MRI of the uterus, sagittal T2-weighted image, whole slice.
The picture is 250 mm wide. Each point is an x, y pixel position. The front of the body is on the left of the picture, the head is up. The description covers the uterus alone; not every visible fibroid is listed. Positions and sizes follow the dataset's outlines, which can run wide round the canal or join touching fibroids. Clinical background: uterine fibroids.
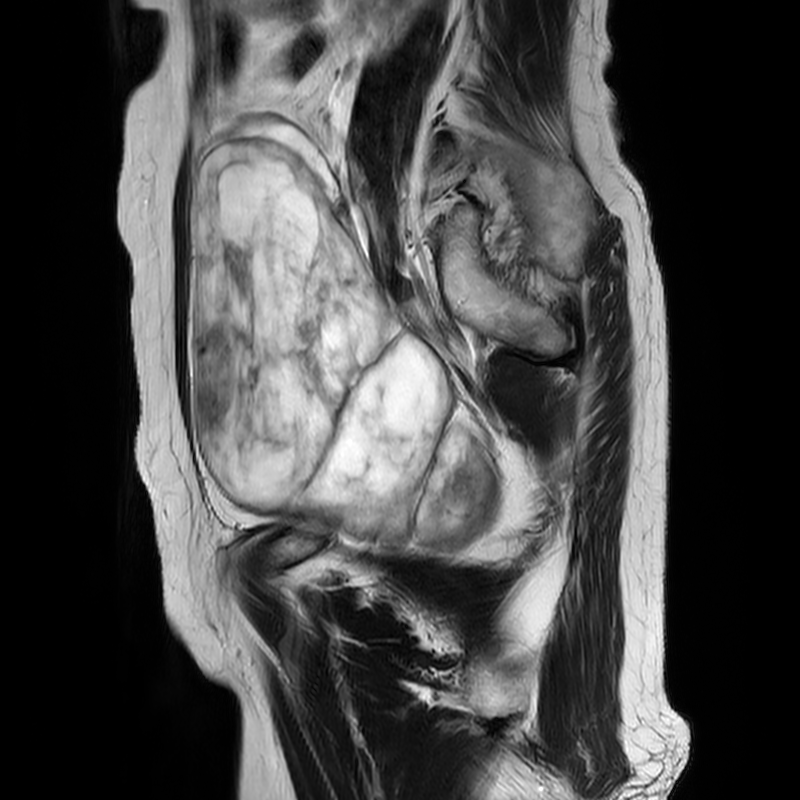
The plane lies through fibroid tissue at the edge of the uterus. A leiomyoma measures 15.6 x 8.3 cm. It is heterogeneous on T2, with areas of lower and higher signal.
[{"name": "leiomyoma", "at": "(320, 402)"}]